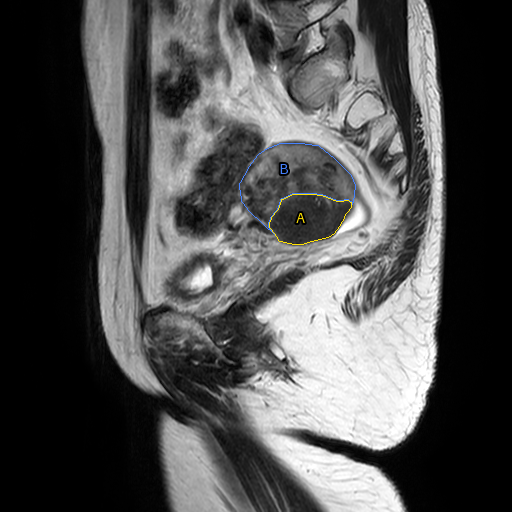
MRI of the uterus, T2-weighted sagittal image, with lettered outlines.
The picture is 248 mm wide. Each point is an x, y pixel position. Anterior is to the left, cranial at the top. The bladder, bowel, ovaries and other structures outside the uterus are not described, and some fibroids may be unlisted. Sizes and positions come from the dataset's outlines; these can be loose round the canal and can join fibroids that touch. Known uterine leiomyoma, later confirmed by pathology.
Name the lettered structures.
A: leiomyoma
B: myometrium
The plane lies through the lateral part of the uterus. A 42 x 26 mm intramural/subserosal leiomyoma is seen. It is hypointense to the myometrium on T2.